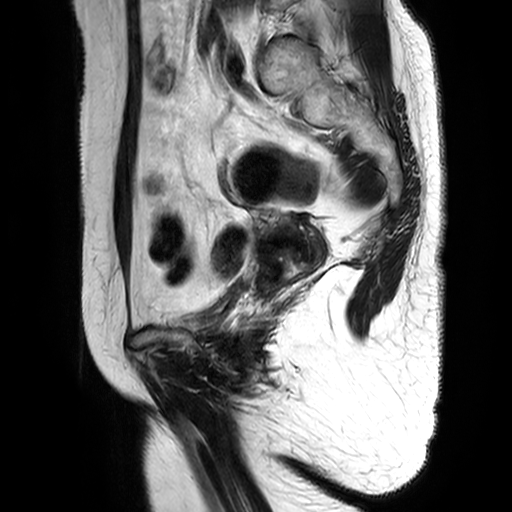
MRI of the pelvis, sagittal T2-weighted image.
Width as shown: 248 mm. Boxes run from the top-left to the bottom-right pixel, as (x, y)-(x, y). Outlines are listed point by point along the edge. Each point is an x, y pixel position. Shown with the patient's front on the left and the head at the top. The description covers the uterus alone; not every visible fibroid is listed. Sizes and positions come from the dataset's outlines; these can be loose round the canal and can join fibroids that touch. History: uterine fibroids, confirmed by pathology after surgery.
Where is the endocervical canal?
Outline (278, 248) (286, 248) (295, 263) (306, 263) (309, 267) (292, 276) (285, 283) (283, 282) (280, 278) (283, 268) (281, 262) (276, 256).
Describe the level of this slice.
The slice passes through the cervix.